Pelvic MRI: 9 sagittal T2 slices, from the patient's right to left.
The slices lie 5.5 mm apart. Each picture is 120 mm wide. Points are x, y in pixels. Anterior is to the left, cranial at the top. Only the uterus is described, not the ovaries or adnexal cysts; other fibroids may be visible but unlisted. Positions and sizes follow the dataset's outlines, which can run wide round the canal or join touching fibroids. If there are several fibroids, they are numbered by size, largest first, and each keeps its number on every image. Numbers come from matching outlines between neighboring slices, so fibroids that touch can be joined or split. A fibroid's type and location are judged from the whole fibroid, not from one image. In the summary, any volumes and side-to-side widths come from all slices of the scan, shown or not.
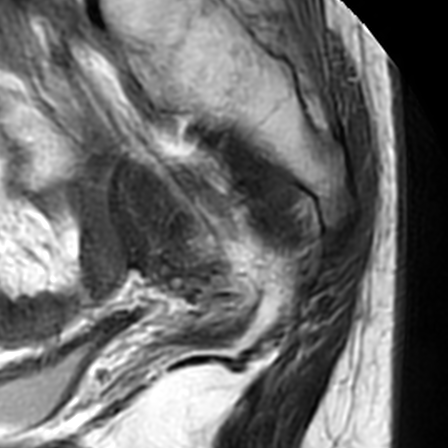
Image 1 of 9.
The plane lies through the right lateral part of the uterus, away from the endometrium. One fibroid is recorded on this image. Fibroid 5: 9 x 8 mm, intramural, T2 isointense to the myometrium. Points: myometrium (144, 202), fibroid 5 (182, 224).
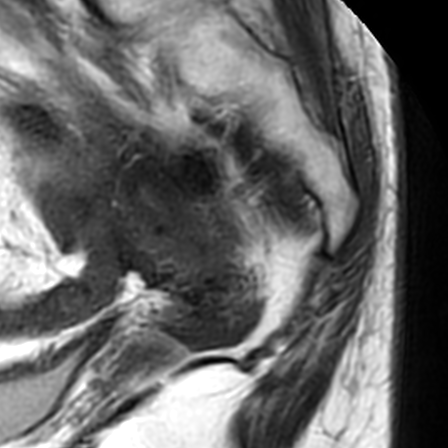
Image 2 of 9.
The slice passes through the myometrium, at the margin of the endometrial canal. One fibroid is recorded on this image. Fibroid 1: 16 x 14 mm, intramural/subserosal, T2 hypointense to the myometrium. Points: myometrium (204, 259), endometrium (147, 199), fibroid 1 (197, 177).
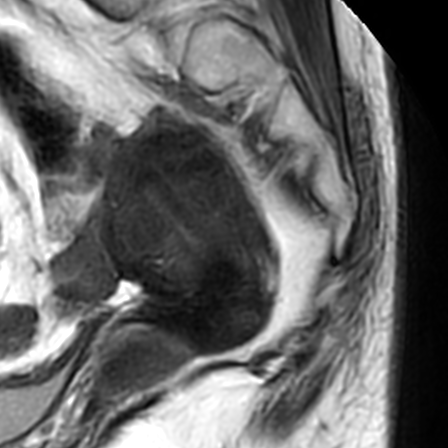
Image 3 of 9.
This image runs through the body of the uterus and its endometrium. Two fibroids are recorded on this image. Fibroid 1: 15 x 7 mm, intramural/subserosal. Fibroid 4: 20 x 6 mm, intramural/subserosal. Both are hypointense to the myometrium on T2. Points: cervical stroma (212, 295), endometrium (182, 230), fibroid 1 (205, 160), fibroid 4 (165, 140).
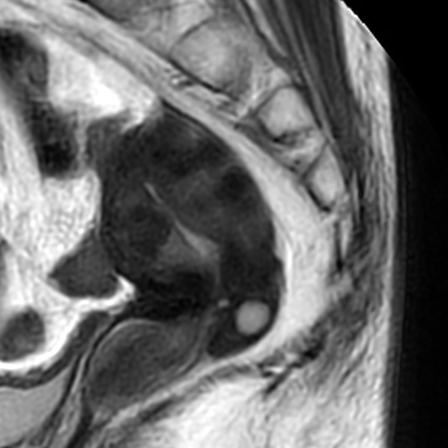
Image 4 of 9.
Level: along the endocervical canal and up the endometrial canal. At least three fibroids are seen. Fibroid 1: 17 x 10 mm, intramural/subserosal. Fibroid 2: 20 x 10 mm, T2 isointense to the myometrium. Fibroid 3: 15 x 12 mm, T2 isointense to the myometrium. At least two nabothian cysts are seen, the largest 10 mm. Points: cervical stroma (179, 282), endocervical canal (207, 247), fibroid 1 (210, 152), fibroid 2 (197, 195), fibroid 3 (145, 227), nabothian cyst (252, 315), nabothian cyst (222, 302).
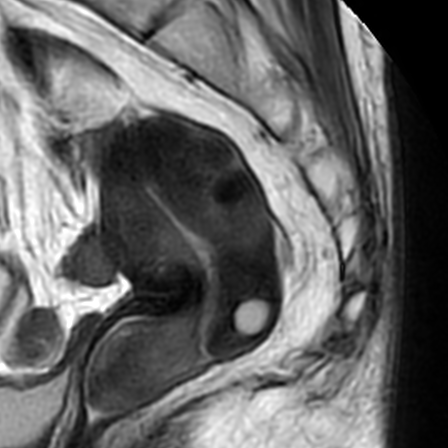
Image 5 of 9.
The slice passes along the endocervical canal and up the endometrial canal. At least two fibroids are seen. Fibroid 1: 11 x 8 mm, intramural/subserosal. Fibroid 2: 10 x 8 mm. Fibroid 1 lies 13 mm from the endometrium. There is a nabothian cyst of 11 mm. Points: myometrium (164, 267), endocervical canal (205, 252), fibroid 1 (214, 154), fibroid 2 (229, 187), nabothian cyst (250, 315).
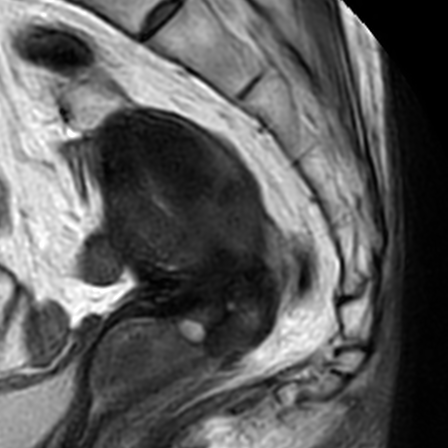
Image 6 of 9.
This image runs through the edge of the endometrial canal. One fibroid is recorded on this image. Fibroid 2: 6 x 5 mm. This slice cuts fibroid 2 off-center. An 8 mm nabothian cyst is seen. Points: myometrium (205, 262), endometrium (154, 197), fibroid 2 (232, 192), nabothian cyst (194, 332).
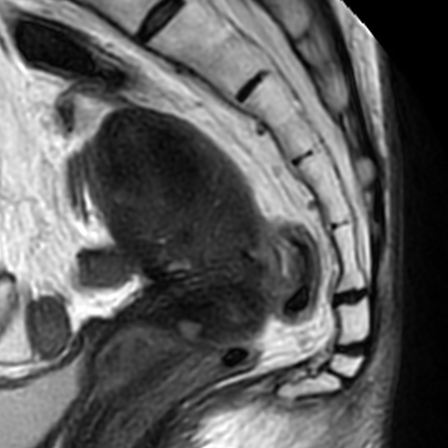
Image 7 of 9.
This image runs through the left lateral part of the uterus, away from the endometrium. A 7 mm nabothian cyst is seen. Points: myometrium (172, 199), nabothian cyst (187, 329).
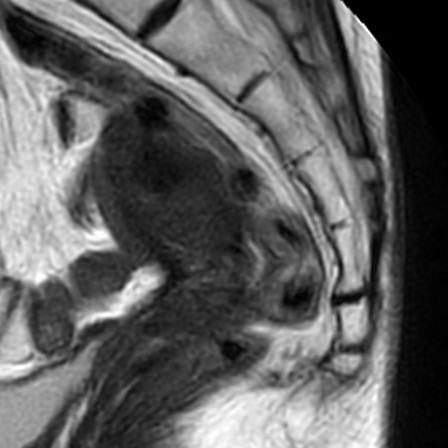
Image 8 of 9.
The plane lies through the left lateral part of the uterus, away from the endometrium. Points: myometrium (172, 192).
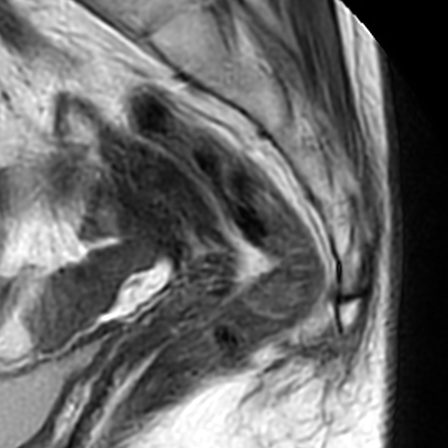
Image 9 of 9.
This image runs through the left lateral part of the uterus, away from the endometrium. Points: myometrium (149, 185).
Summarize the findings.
Uterine size with any fibroids: about 66 x 48 x 50 mm, 80 mL. At least five fibroids are recorded. Fibroid 1, the largest (image 2): 16 x 14 mm, intramural/subserosal, T2 hypointense to the myometrium. Fibroid 2 (image 4): 20 x 10 mm, T2 isointense to the myometrium. Fibroid 3 (image 4): 15 x 12 mm, T2 isointense to the myometrium. Nabothian cysts are present, up to 11 mm. The diagnosis of leiomyoma was confirmed by pathology.